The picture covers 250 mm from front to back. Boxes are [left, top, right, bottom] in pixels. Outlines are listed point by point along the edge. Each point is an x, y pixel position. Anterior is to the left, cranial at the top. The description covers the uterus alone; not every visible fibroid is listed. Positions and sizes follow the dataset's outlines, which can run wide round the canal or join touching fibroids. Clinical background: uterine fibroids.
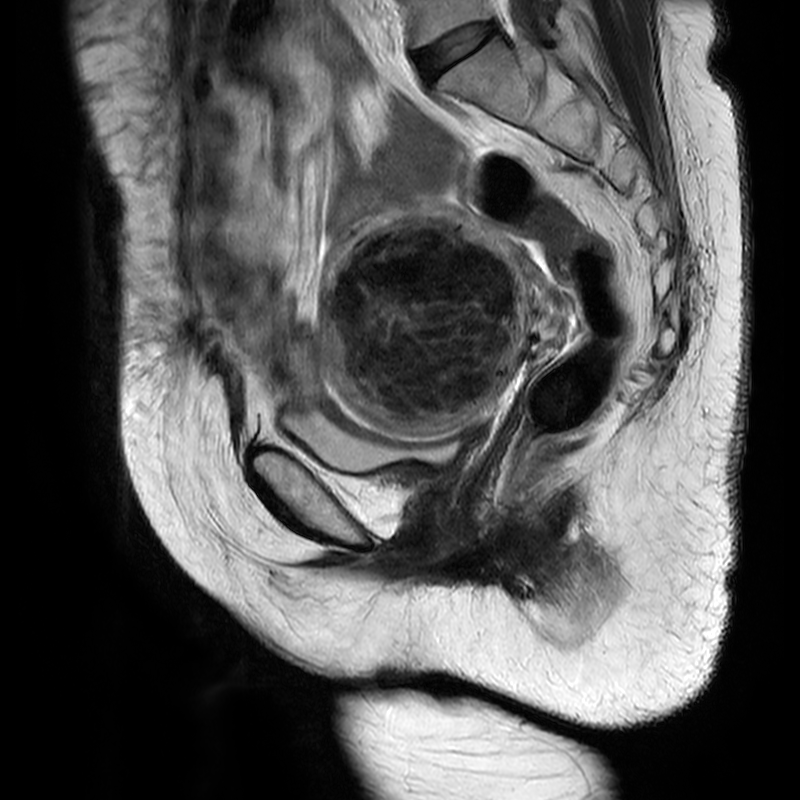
Pelvic MRI, sagittal T2-weighted image.
Level: through the lateral part of the uterus, away from the endometrium. There is a 6.4 x 6.1 cm fibroid. It is hypointense to the myometrium on T2.
[{"name": "whole uterus", "at": "outline 418,203 460,208 521,249 536,277 536,340 487,409 447,432 401,435 359,418 327,388 317,288 326,251 344,229"}, {"name": "fibroid", "at": "outline 418,219 449,220 474,247 505,261 517,281 519,327 482,395 453,411 410,419 367,402 347,379 345,342 328,296 355,244"}]